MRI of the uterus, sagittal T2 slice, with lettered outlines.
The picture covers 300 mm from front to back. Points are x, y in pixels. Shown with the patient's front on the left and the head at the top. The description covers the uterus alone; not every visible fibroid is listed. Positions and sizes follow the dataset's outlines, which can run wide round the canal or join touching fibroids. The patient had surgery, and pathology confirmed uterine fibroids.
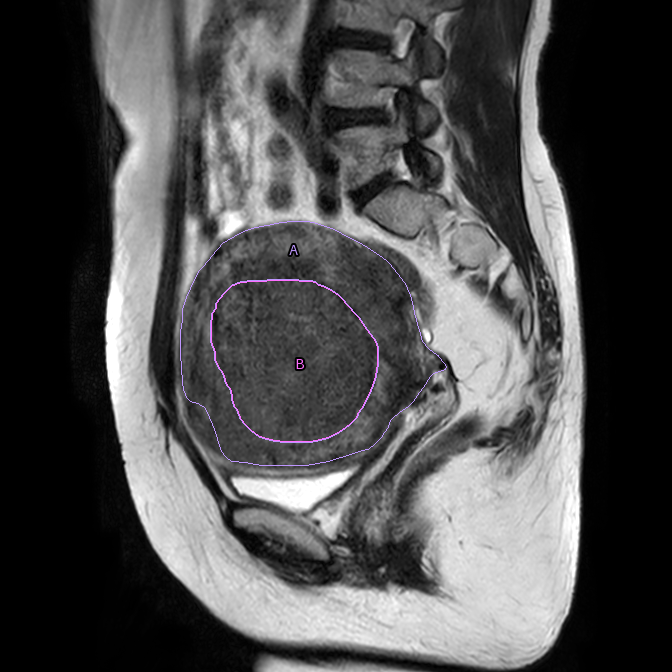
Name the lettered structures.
A: myometrium
B: leiomyoma
Level: through the lateral part of the uterus, away from the endometrium. There is an 8.2 x 7.0 cm leiomyoma. It is about isointense to the myometrium on T2.